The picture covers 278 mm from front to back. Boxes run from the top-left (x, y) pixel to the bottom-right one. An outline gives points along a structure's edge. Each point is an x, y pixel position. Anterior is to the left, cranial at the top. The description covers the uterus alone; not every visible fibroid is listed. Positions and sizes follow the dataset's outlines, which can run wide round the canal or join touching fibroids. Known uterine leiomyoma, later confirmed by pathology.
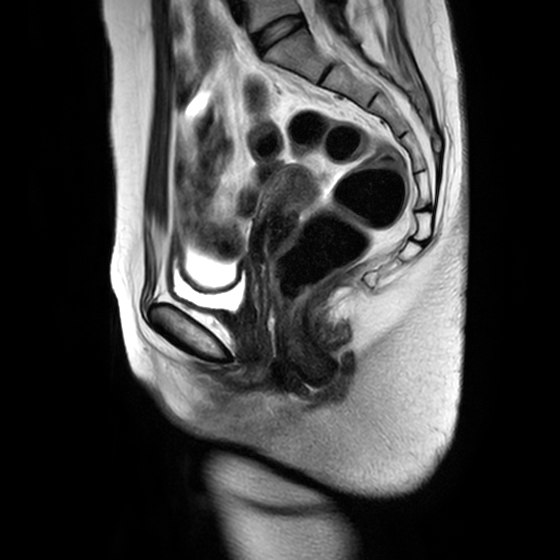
Pelvic MRI, sagittal T2-weighted image, whole slice.
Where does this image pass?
The plane lies through the endocervical canal, with the endometrium out of plane.
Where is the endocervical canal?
Box (264, 233) to (268, 257).